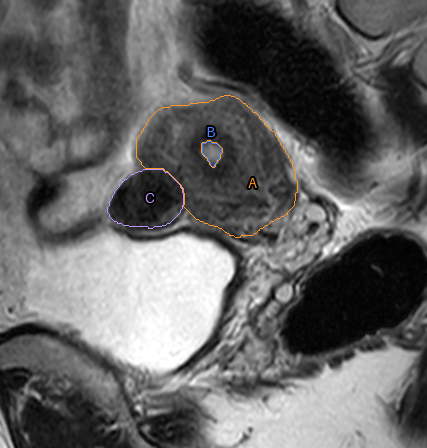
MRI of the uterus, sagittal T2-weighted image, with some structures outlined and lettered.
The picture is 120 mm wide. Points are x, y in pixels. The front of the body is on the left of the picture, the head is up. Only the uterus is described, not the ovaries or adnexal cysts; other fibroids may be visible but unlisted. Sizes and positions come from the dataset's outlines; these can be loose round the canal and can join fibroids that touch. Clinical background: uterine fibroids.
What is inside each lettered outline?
A: myometrium
B: endometrium
C: leiomyoma
Level: through the myometrium, at the margin of the endometrial canal. A subserosal leiomyoma off the anterior fundus at (150, 198) measures 2.2 x 1.7 cm. It is T2 hypointense to the myometrium.